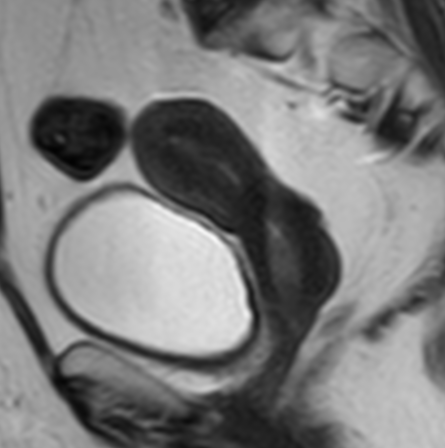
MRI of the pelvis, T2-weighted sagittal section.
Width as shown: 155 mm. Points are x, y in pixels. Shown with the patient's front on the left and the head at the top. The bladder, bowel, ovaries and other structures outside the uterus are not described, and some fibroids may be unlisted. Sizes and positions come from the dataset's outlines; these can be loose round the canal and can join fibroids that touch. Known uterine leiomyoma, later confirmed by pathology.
Findings: The plane lies through the endometrial and endocervical canals. Anteverted uterus. Size of the uterus in this plane: 92 x 39 mm, myomas included. A myoma measures 7 x 5 mm. It is larger on neighboring slices. The endometrium is about 4 mm thick on this image.
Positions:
- Myometrium: (204, 187)
- Endocervical canal: (286, 262)
- Endometrial canal: (200, 150)
- Myoma: (256, 204)
Impression: Uterine myoma, 7 x 5 mm in this plane.